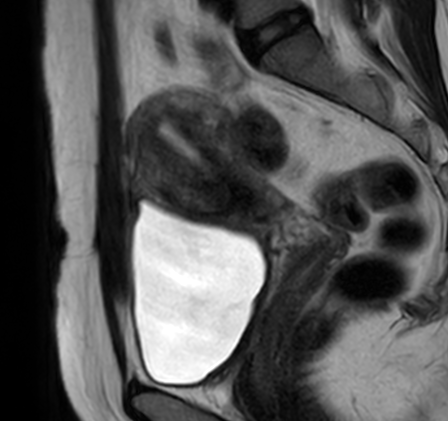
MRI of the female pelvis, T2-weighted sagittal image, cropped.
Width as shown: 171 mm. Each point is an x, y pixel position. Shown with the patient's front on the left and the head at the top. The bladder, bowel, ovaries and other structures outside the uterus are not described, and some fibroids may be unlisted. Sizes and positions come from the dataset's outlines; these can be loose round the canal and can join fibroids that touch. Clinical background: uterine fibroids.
The plane lies through the body of the uterus and its endometrium. There is a 2.1 x 1.5 cm myoma in the anterior uterine body.
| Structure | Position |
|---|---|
| myometrium | (204, 122) |
| endometrial canal | (168, 129) |
| myoma | (203, 194) |